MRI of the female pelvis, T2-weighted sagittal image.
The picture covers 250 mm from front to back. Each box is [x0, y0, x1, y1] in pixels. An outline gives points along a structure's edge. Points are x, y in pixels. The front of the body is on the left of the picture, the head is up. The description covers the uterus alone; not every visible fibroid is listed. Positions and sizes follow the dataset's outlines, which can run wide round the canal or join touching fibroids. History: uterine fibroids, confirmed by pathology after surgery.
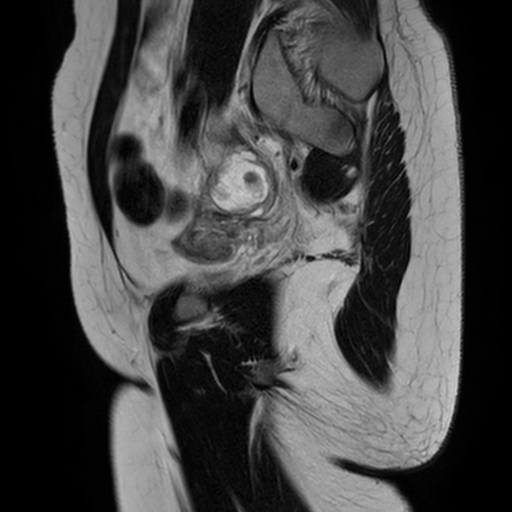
The slice passes through the lateral part of the uterus.
The whole uterus is seen at outline 208,210 246,216 249,220 244,235 227,260 200,263 176,252 172,240 199,214.